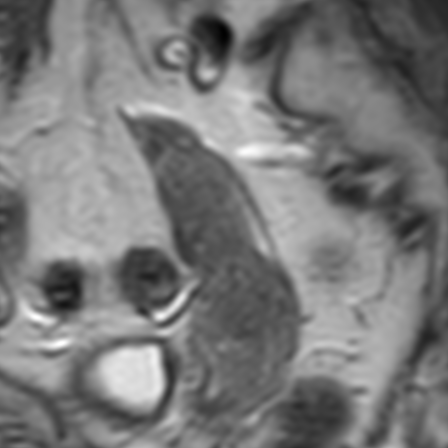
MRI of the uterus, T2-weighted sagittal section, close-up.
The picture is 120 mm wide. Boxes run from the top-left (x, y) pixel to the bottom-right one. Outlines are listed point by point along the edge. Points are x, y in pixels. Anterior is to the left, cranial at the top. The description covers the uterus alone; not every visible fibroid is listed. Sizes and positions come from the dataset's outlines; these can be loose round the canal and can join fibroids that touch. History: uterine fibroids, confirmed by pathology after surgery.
The plane lies through the lateral part of the uterus.
Positions:
- Uterus: outline 181,150 201,150 223,164 246,209 252,243 288,283 297,319 294,347 291,356 260,370 226,367 195,330 192,302 206,283 181,252 159,190 159,173